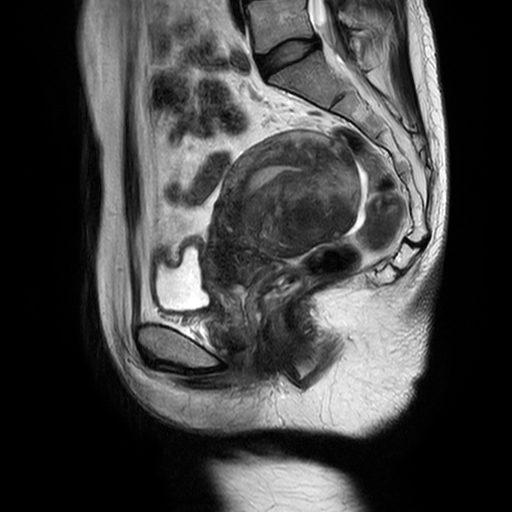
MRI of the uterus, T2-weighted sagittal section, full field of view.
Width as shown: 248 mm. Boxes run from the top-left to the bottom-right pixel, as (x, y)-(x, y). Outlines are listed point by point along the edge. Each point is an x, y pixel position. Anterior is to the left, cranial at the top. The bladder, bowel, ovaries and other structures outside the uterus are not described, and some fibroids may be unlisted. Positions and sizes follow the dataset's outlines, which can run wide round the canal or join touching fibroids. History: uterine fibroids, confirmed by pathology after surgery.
Level: through the endometrial canal. At least two myomas are seen. Myoma 1 at (306, 225): 42 x 27 mm, intramural/subserosal, in the posterior uterine body, T2 hypointense to the myometrium. Myoma 2 at (344, 153): 10 x 6 mm, intramural/subserosal, at the fundus. Myoma 1 lies mostly within the myometrium and has a subserosal part. Myoma 1 lies 11 mm from the endometrium. Endometrial thickness is about 6 mm here.